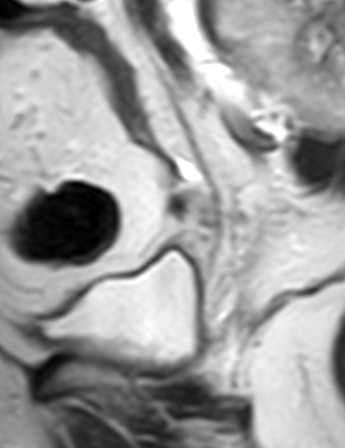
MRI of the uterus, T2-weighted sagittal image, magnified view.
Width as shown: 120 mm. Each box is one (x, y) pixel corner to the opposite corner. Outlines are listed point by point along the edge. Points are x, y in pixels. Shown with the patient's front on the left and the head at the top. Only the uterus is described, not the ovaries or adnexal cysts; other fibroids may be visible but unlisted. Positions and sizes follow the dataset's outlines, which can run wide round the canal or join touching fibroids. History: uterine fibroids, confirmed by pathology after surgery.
Level: through a fibroid, away from the endometrium. A myoma measures 8 x 6 mm.
Structures:
- Myoma: box (169, 194) to (184, 213)